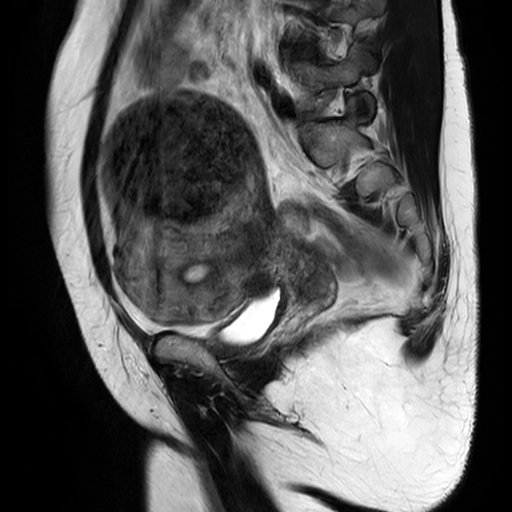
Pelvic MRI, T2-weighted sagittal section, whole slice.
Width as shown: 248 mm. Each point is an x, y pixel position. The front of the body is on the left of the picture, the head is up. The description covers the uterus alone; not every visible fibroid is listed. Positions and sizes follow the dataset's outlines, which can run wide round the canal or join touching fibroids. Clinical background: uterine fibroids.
This image runs through the body of the uterus and its endometrium. Two fibroids are recorded on this image. Fibroid 1: 6.8 x 6.2 cm, intramural/subserosal. Fibroid 2: 1.5 x 1.2 cm, intramural/subserosal, low in the anterior body, near the isthmus. Both are hypointense to the myometrium on T2.
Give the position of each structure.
The myometrium lies at (150, 256).
The endometrial canal is seen at (194, 274).
Fibroid 1 is seen at (184, 161).
Fibroid 2 is seen at (257, 286).